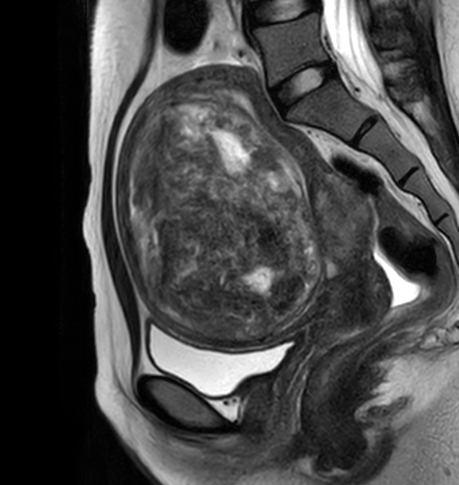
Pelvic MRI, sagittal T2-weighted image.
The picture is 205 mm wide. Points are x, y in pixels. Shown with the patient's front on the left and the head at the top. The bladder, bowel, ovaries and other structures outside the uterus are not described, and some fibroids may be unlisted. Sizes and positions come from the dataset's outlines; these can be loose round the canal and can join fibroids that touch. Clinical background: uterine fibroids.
The slice passes through the endometrial canal. This slice shows at least two leiomyomas. Leiomyoma 1 at (220, 211): 11.3 x 8.8 cm, transmural (submucosal/subserosal), in the anterior body, heterogeneous T2 signal. Leiomyoma 2 at (344, 222): 4.3 x 2.5 cm, transmural (submucosal/subserosal), low in the posterior body, near the isthmus, intermediate T2 signal. Leiomyoma 1 spans the myometrium from the endometrium to the serosa.